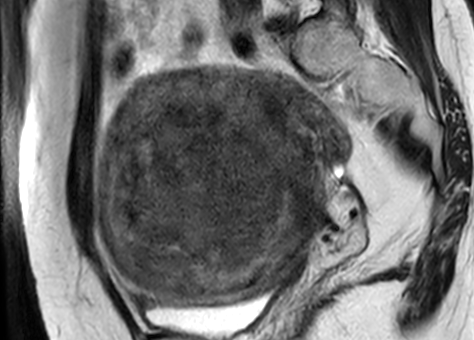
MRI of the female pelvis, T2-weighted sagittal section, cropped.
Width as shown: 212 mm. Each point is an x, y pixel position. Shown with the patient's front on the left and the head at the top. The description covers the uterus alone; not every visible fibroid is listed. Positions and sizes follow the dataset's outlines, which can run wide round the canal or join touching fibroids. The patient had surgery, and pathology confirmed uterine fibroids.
The slice passes through the lateral part of the uterus. A fibroid measures 7.7 x 6.5 cm. It is T2 isointense to the myometrium.
Myometrium: (228, 100).
The fibroid is seen at (215, 197).